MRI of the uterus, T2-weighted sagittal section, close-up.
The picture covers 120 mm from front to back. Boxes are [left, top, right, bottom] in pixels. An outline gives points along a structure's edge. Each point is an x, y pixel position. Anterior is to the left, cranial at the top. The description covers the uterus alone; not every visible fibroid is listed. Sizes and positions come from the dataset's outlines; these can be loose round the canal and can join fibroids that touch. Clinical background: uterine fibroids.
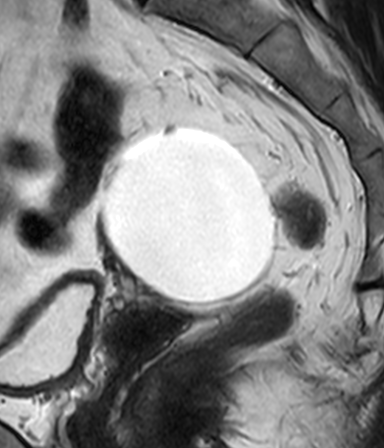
Level: through the cervix, with little or none of the uterine body in plane.
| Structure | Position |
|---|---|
| cervix | outline 143,306 174,306 186,314 186,320 182,328 149,349 135,354 115,351 104,340 106,326 123,309 |